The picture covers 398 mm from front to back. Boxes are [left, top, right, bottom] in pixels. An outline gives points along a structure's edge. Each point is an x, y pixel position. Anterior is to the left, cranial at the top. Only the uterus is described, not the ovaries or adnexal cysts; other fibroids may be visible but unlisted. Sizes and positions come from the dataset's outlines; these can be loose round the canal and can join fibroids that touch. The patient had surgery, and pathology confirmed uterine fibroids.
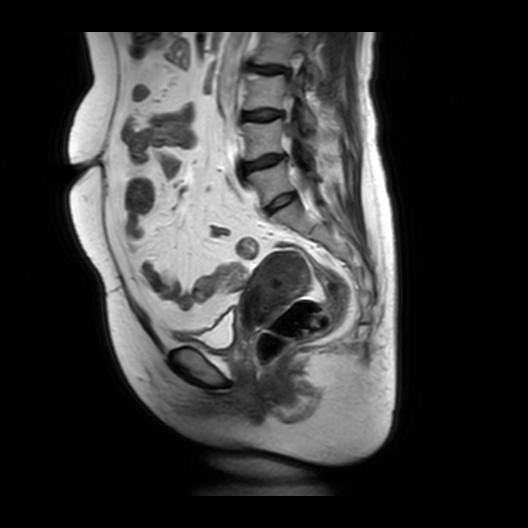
MRI of the uterus, T2-weighted sagittal image, full field of view.
This image runs through the myometrium beside the endometrial canal. An intramural myoma at (277, 283) measures 8 x 8 mm. This slice cuts it off-center.